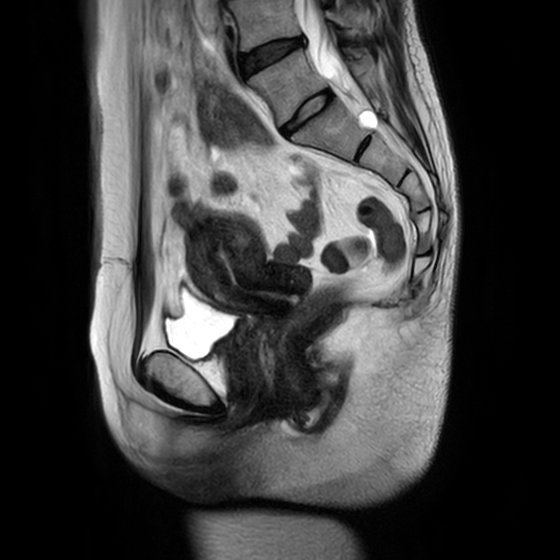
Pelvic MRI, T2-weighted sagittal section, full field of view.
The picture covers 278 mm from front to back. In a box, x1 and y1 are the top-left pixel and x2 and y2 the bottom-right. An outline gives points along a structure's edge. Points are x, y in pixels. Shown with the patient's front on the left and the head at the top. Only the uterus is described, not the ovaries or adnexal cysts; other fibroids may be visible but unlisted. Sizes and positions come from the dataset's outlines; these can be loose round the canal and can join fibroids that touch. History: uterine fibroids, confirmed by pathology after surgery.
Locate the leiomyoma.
Box x1=243 y1=240 x2=257 y2=258.
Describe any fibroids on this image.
An intramural leiomyoma in the posterior uterine body at (252, 249) measures 1.1 x 0.7 cm.
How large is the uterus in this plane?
Size of the uterus in this plane: 6.8 x 4.1 cm, leiomyomas included.
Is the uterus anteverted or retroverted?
Anteverted uterus.